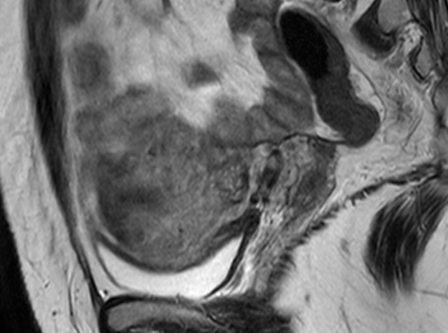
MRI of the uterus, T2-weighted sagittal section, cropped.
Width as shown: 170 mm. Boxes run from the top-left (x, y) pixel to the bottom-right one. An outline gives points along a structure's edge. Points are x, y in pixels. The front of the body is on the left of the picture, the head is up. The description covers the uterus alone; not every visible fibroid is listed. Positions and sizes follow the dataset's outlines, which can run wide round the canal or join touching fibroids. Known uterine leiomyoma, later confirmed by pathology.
The slice passes through the lateral part of the uterus.
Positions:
- Uterus: box (97, 120) to (252, 259)